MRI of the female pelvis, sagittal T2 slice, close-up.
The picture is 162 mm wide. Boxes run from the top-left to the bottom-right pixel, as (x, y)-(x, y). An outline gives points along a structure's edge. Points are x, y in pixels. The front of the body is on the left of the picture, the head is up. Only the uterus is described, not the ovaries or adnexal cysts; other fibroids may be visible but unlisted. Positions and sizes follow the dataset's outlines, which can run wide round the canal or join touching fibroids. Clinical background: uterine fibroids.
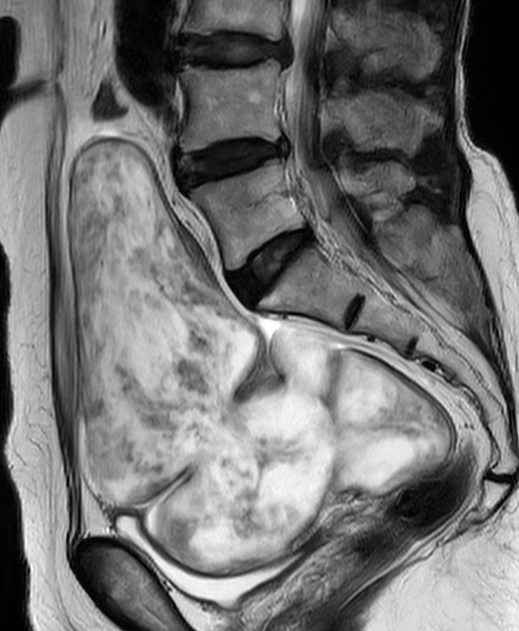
The plane lies through fibroid tissue at the edge of the uterus. A fibroid measures 150 x 91 mm. It has heterogeneous T2 signal.
[{"name": "fibroid", "at": "outline (98, 139) (139, 144) (220, 291) (244, 314) (373, 354) (434, 405) (445, 421) (445, 452) (430, 476) (332, 484) (315, 533) (280, 564) (248, 576) (192, 565) (161, 543) (149, 508) (112, 499) (90, 483) (76, 423) (71, 190) (82, 146)"}]